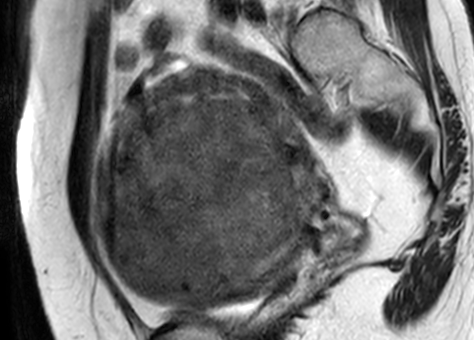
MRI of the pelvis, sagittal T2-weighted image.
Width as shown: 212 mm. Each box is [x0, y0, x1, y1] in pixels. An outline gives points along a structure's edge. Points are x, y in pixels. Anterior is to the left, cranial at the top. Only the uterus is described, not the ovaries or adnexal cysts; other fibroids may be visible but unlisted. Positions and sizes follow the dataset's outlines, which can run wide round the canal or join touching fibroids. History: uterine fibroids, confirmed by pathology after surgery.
Level: through the lateral part of the uterus. A 9.3 x 9.0 cm myoma is seen. It is T2 isointense to the myometrium.
The uterus with any fibroids lies at outline 191,65 238,73 281,107 323,161 335,213 328,234 302,265 251,293 182,307 147,300 124,284 111,266 97,231 98,167 117,108.
The myoma is seen at outline 199,95 244,100 258,108 281,146 302,203 300,234 279,259 256,278 230,283 210,298 161,291 117,252 117,161 123,137 159,105.